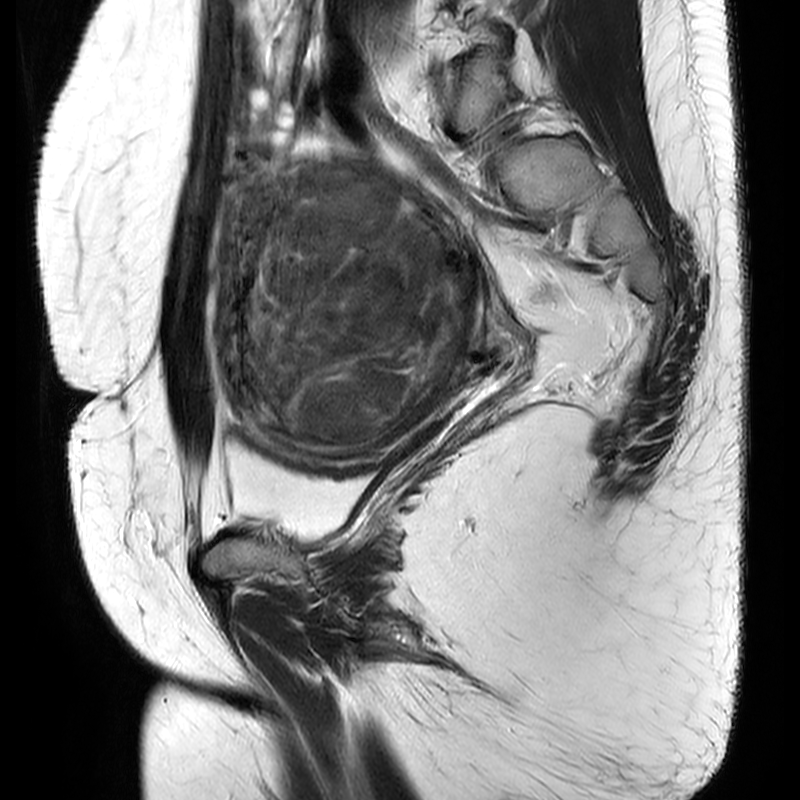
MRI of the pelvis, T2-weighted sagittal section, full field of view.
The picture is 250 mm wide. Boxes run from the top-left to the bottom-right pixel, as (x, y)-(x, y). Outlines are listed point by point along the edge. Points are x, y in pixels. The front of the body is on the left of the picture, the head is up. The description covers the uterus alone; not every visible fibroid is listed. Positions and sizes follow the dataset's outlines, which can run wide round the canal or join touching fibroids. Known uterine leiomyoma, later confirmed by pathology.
Level: through the lateral part of the uterus, away from the endometrium. An 8.4 x 6.8 cm leiomyoma is seen. It is about isointense to the myometrium on T2.
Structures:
- Uterus: outline (316, 150) (371, 154) (419, 177) (467, 224) (485, 278) (486, 330) (474, 375) (410, 429) (342, 458) (279, 450) (252, 437) (222, 393) (214, 359) (223, 195) (261, 161)
- Leiomyoma: outline (346, 182) (396, 194) (436, 228) (467, 270) (468, 299) (446, 369) (401, 416) (363, 443) (313, 447) (261, 424) (245, 407) (244, 310) (269, 218) (296, 196)